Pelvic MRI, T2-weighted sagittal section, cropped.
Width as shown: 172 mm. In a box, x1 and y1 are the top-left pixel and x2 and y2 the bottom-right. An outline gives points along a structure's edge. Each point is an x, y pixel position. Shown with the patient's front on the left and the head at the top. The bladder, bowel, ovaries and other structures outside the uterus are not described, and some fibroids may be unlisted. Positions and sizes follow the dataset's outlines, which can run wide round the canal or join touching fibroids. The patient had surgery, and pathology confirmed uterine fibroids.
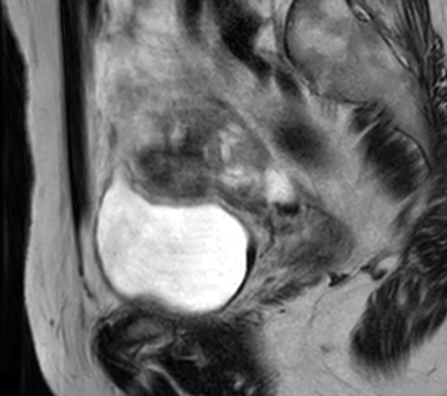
The slice passes through the lateral part of the uterus, away from the endometrium.
[{"name": "uterus (part 1)", "at": "box x1=135 y1=146 x2=210 y2=195"}, {"name": "uterus (part 2)", "at": "box x1=280 y1=210 x2=351 y2=275"}]